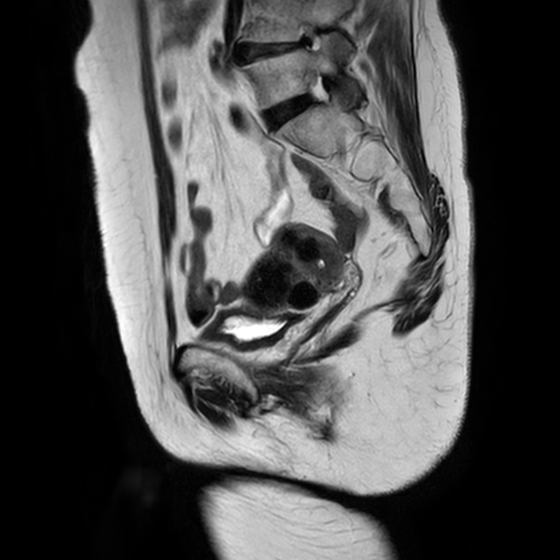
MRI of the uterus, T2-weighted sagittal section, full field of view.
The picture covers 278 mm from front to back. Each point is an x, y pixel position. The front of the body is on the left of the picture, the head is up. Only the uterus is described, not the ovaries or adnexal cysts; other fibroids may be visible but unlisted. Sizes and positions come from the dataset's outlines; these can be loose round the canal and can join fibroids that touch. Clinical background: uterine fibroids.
Findings: The plane lies through the myometrium, at the margin of the endometrial canal. Two fibroids are recorded on this image. Fibroid 1 at (268, 282): 39 x 29 mm. Fibroid 2 at (307, 249): 25 x 14 mm. Both are T2 hypointense to the myometrium.
Impression: Uterine fibroids; the largest on this image measures 39 x 29 mm.